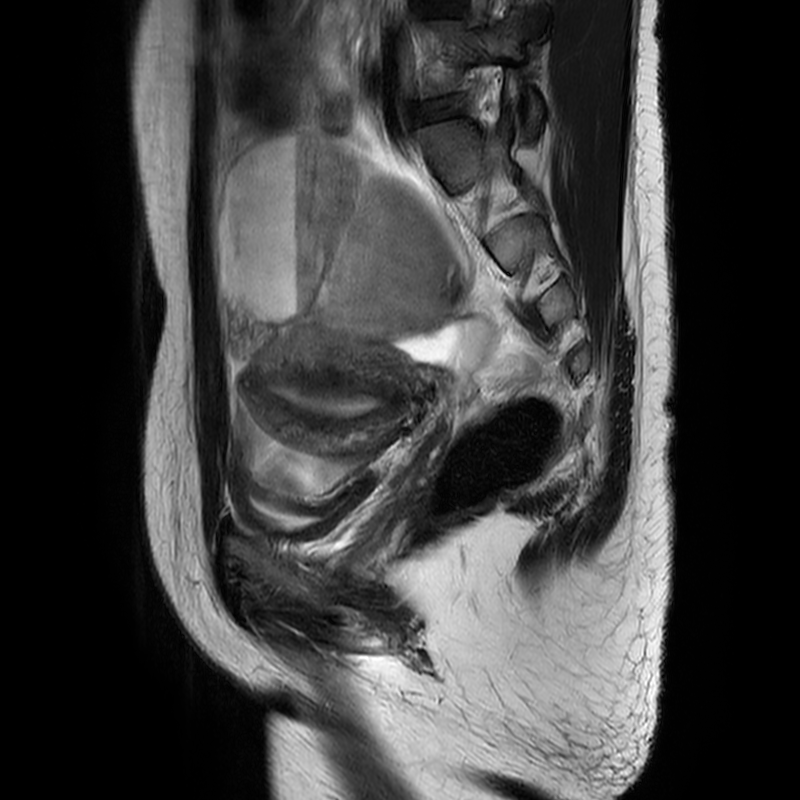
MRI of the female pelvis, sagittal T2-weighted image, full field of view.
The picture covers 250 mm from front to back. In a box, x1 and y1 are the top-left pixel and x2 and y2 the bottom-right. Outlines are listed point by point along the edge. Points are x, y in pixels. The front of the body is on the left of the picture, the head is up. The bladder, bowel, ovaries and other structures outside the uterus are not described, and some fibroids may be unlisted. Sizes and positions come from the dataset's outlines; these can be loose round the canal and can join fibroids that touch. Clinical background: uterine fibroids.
The slice passes through the body of the uterus and its endometrium.
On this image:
- Whole uterus: box x1=235 y1=323 x2=452 y2=461
- Endometrium: outline 269,387 300,388 298,391 300,396 342,398 356,393 367,393 390,401 375,406 361,418 341,418 306,406 298,406